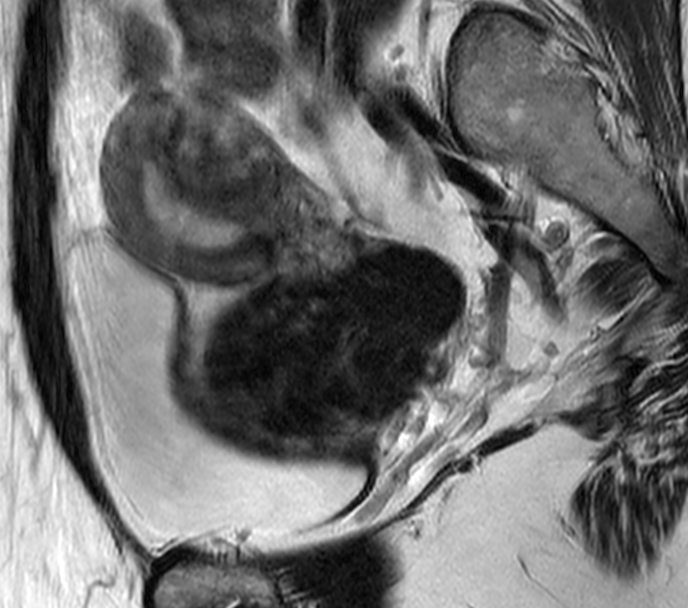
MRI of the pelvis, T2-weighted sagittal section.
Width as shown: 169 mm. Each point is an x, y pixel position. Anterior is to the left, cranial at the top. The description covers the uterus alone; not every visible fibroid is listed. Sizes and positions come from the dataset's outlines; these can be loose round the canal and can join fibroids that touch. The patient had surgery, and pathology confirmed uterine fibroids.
The slice passes through the endometrial canal. This slice shows at least two fibroids. Fibroid 1: 69 x 43 mm, in the anterior body and isthmus, T2 hypointense to the myometrium. Fibroid 2: 32 x 21 mm, high in the posterior body, near the fundus, heterogeneous T2 signal.
Myometrium: (144, 130).
Endometrium: (170, 214).
Fibroid 1: (336, 356).
Fibroid 2 lies at (219, 157).